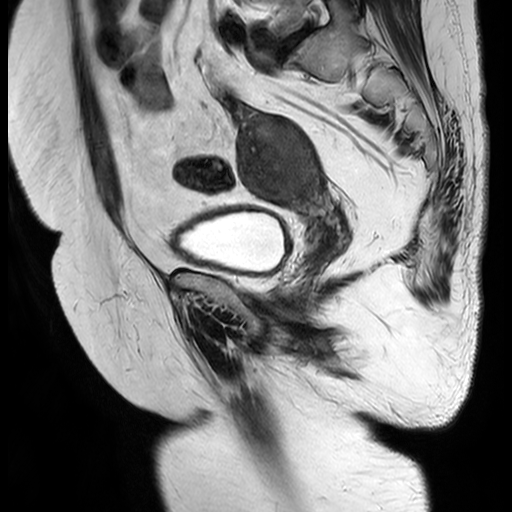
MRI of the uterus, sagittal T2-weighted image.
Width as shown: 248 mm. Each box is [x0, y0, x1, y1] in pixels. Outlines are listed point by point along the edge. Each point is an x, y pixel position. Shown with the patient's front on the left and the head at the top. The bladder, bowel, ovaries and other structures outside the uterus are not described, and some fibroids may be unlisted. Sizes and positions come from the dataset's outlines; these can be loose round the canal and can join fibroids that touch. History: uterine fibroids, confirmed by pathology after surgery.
Level: through the lateral part of the uterus. There is a 2.8 x 2.2 cm fibroid.
[{"name": "whole uterus", "at": "box [236, 114, 326, 213]"}, {"name": "fibroid", "at": "box [242, 141, 287, 193]"}]